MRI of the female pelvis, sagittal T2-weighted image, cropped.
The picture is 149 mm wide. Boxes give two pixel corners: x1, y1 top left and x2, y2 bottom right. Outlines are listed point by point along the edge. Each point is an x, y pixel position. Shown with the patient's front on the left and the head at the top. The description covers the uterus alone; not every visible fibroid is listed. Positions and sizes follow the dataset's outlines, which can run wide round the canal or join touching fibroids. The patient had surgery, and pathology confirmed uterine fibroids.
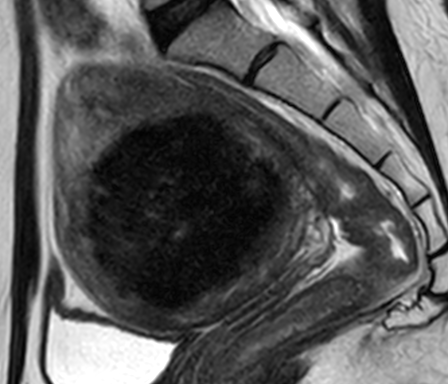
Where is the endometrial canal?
Outline 94,100 98,101 101,108 104,110 115,116 112,116 106,119 101,119 97,112 96,106 93,104 93,101.
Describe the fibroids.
A 7.1 x 6.6 cm fibroid is seen. It is hypointense to the myometrium on T2.
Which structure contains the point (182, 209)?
Fibroid.
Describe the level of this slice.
Level: through the edge of the endometrial canal.